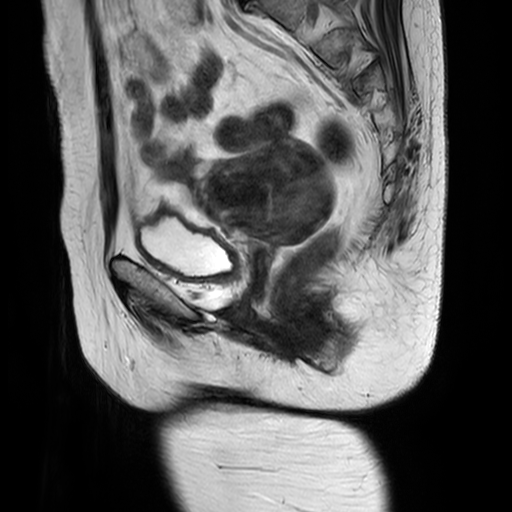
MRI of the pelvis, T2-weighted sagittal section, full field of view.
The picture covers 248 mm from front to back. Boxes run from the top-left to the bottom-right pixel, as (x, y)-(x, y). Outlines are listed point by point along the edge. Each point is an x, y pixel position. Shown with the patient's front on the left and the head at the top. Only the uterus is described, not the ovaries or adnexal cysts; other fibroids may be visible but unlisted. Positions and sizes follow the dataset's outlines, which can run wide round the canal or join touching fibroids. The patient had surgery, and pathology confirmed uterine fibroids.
Findings: The slice passes through fibroid tissue at the edge of the uterus. There is a 7.0 x 5.2 cm fibroid.
Impression: Uterine fibroid, 7.0 x 5.2 cm in this plane.